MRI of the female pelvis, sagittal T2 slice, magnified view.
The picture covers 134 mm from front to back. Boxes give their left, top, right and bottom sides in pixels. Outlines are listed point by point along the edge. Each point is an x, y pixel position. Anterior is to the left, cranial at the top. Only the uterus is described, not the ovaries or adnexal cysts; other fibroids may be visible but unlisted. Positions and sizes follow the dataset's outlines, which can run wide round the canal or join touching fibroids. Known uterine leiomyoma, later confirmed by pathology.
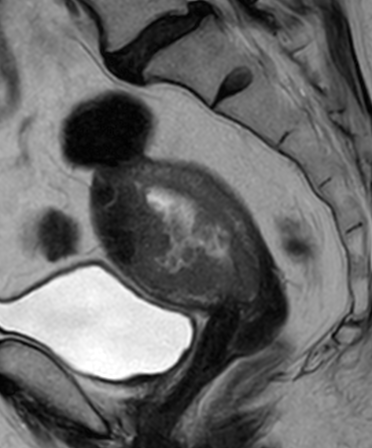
This image runs through the uterine canal.
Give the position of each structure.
The uterus with any fibroids is seen at box left=91, top=158, right=289, bottom=381.
Uterine canal: box left=147, top=188, right=232, bottom=272.